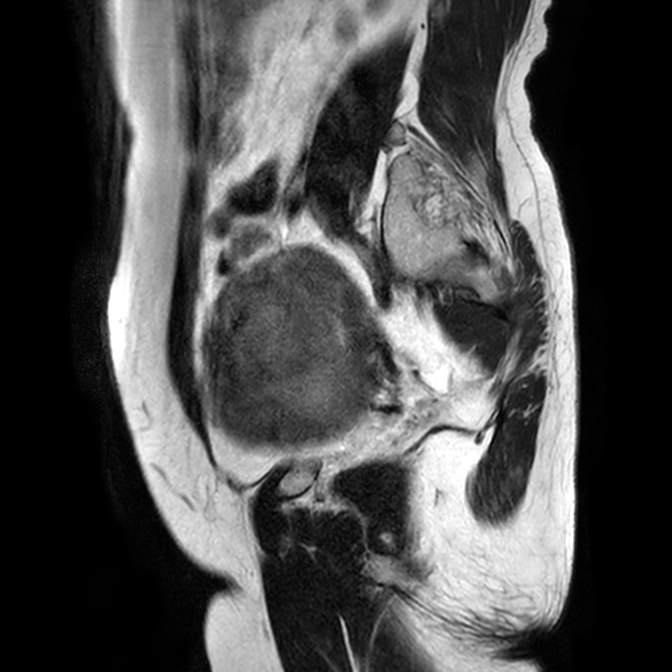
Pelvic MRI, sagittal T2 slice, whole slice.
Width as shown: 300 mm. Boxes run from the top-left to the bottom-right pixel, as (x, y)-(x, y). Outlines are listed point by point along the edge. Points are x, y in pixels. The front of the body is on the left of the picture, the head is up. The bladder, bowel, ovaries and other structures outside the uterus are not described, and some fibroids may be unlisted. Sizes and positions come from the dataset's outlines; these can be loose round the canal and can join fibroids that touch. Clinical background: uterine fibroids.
Findings: Level: through the lateral part of the uterus, away from the endometrium. There is a 66 x 53 mm myoma. This slice cuts it off-center.
On this image:
- Uterus: box (202, 245)-(387, 451)
- Myoma: box (236, 303)-(360, 422)
Impression: Uterine myoma, 66 x 53 mm in this plane.